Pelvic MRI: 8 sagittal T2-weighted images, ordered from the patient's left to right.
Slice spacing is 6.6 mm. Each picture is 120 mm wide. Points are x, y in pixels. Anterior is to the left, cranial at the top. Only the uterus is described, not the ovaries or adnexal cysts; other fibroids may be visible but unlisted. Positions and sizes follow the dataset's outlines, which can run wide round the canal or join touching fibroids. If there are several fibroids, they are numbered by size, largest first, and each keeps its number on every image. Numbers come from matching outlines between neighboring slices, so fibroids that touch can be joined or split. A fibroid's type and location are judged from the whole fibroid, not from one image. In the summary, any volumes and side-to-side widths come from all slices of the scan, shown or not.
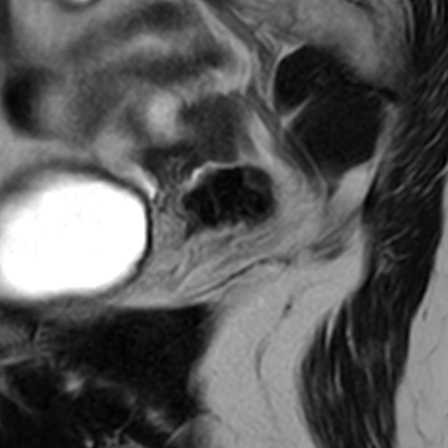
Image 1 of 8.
The slice passes through fibroid tissue at the edge of the uterus. One leiomyoma is recorded on this image. Leiomyoma 1: 1.0 x 0.7 cm. Points: leiomyoma 1 (163, 163).
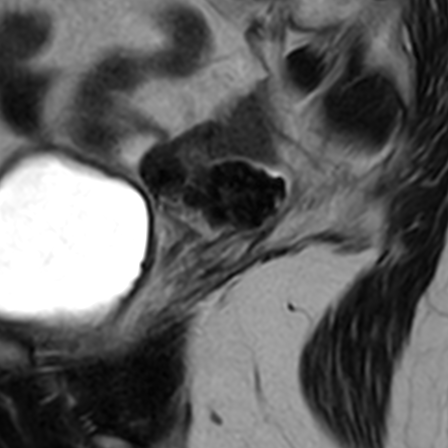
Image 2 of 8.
This image runs through a fibroid, away from the endometrium. At least one leiomyoma is seen. Leiomyoma 1: 1.5 x 1.3 cm, T2 hypointense to the myometrium. Points: leiomyoma 1 (163, 169).
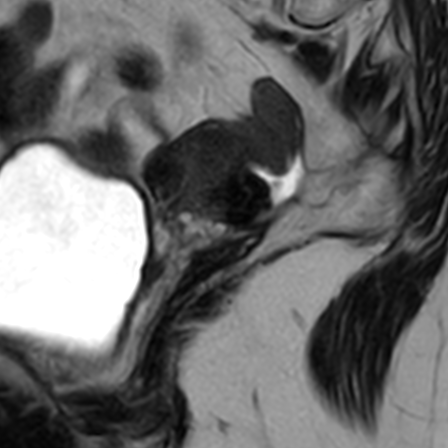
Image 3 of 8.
This image runs through the left lateral part of the uterus. At least one leiomyoma is seen. Leiomyoma 1: 1.6 x 1.1 cm. Points: myometrium (212, 156), leiomyoma 1 (162, 169).
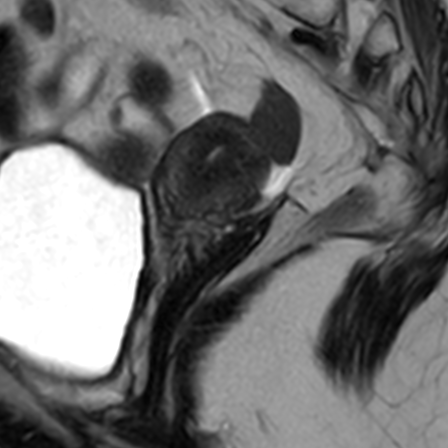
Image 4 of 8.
This image runs through the myometrium, at the margin of the endometrial canal. Points: myometrium (187, 187), endometrial canal (219, 149).
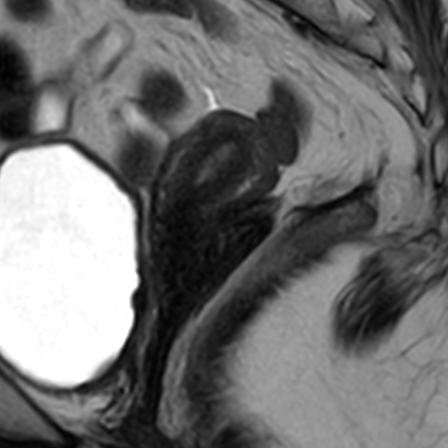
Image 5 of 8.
This image runs through the body of the uterus and its endometrium. Points: myometrium (182, 215), endometrial canal (221, 158).
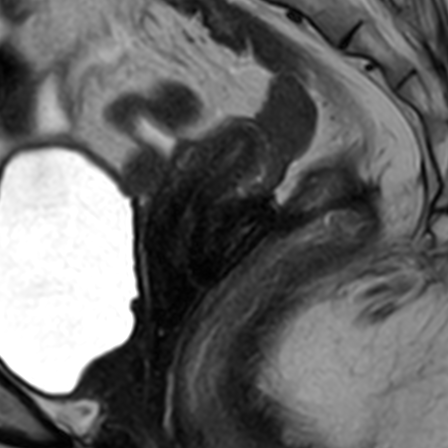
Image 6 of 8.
The plane lies through the endometrial and endocervical canals. One leiomyoma is recorded on this image. Leiomyoma 2: 8 x 6 mm, intramural/subserosal. Points: myometrium (260, 169), endocervical canal (186, 226), leiomyoma 2 (187, 156).
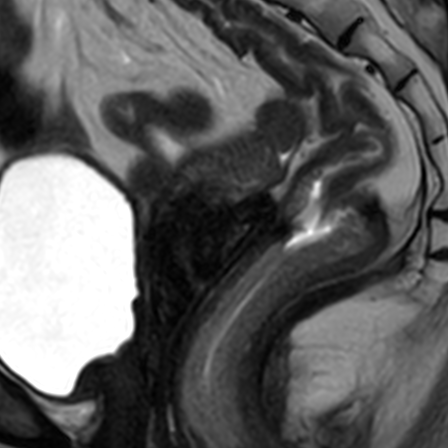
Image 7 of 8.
The slice passes through the cervix and its canal but beside the endometrium. Points: myometrium (191, 210), endocervical canal (186, 262).
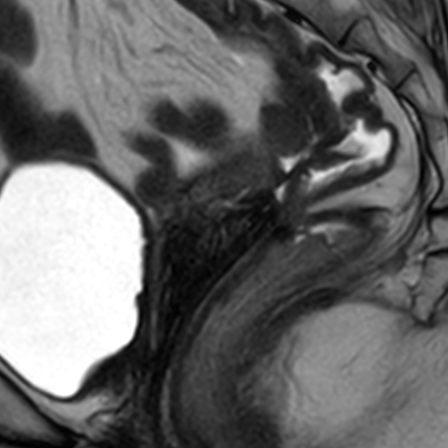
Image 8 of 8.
This image runs through the right lateral part of the uterus. Points: myometrium (208, 200).
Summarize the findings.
- With any fibroids the uterus measures about 5.8 x 3.0 x 5.3 cm (two sagittal diameters x width) and 30 mL.
- There are at least two leiomyomas.
- Leiomyoma 1, the largest (image 2): 1.5 x 1.3 cm, T2 hypointense to the myometrium.
- Leiomyoma 2 (image 6): 8 x 6 mm, intramural/subserosal.
- Pathology after surgery confirmed uterine fibroids.